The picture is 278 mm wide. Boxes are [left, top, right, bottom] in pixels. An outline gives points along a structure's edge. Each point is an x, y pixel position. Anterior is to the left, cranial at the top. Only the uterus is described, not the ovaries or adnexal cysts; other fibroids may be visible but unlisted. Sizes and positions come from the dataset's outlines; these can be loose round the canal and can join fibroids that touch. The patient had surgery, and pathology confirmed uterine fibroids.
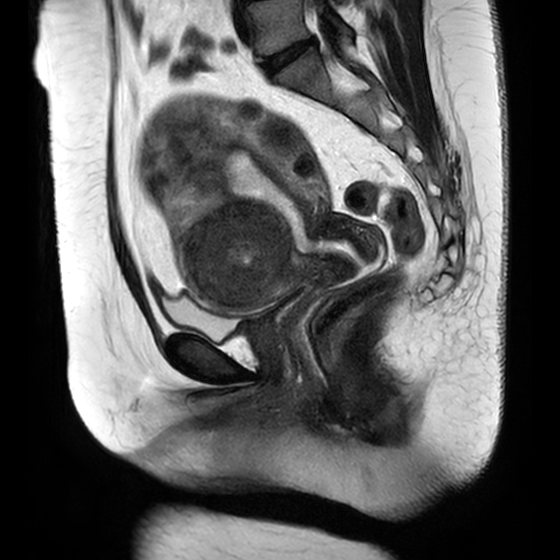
MRI of the pelvis, sagittal T2 slice.
The slice passes along the endocervical canal and up the endometrial canal. The uterus is 134 x 100 mm on this image, fibroids included. At least five fibroids are seen. Fibroid 1 at (240, 253): 57 x 52 mm, transmural (submucosal/subserosal), in the anterior uterine body, T2 hypointense to the myometrium. Fibroid 2 at (186, 169): 52 x 45 mm, transmural (submucosal/subserosal), in the fundus. Fibroid 3 at (278, 135): 22 x 20 mm, intramural/subserosal, high in the posterior body, near the fundus, T2 hypointense to the myometrium. Fibroid 4 at (250, 108): 13 x 12 mm, intramural/subserosal, at the posterior fundus. Fibroid 5 at (304, 167): 14 x 11 mm, intramural, in the posterior uterine body, T2 hypointense to the myometrium.